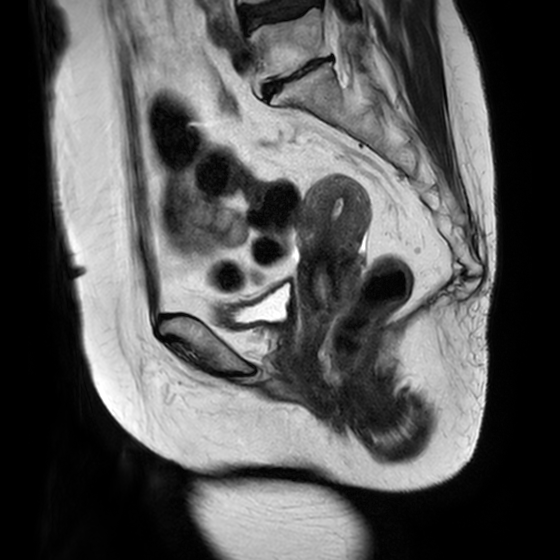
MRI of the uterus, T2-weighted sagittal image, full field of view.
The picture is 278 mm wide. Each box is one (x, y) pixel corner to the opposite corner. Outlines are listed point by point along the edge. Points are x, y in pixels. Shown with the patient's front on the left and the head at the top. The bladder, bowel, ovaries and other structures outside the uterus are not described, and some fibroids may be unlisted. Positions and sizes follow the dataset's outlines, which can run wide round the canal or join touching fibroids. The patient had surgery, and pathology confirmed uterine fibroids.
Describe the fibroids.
A fibroid at (306, 219) measures 1.6 x 1.1 cm. It is larger on neighboring slices. It is about isointense to the myometrium on T2.
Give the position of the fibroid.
Box (295, 207) to (316, 236).
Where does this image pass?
The plane lies through the endocervical canal and the edge of the endometrial canal.